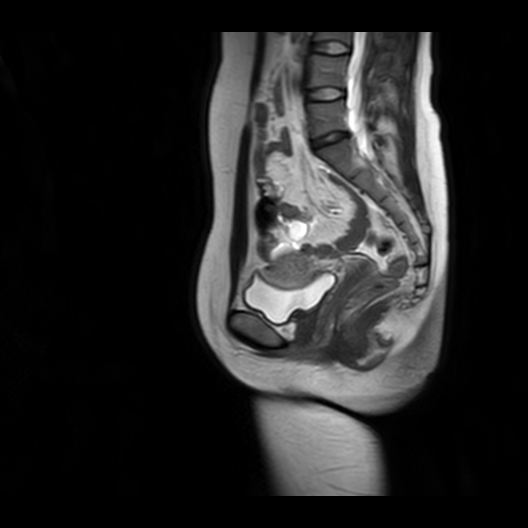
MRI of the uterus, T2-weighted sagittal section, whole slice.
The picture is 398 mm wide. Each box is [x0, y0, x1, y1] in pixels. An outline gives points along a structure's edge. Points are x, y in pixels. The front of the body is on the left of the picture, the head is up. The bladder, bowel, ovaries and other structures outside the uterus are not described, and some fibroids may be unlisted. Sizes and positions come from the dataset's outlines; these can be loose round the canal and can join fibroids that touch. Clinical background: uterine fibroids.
This image runs through the lateral part of the uterus. There is a 4 x 3 mm fibroid. This slice cuts it off-center.
[{"name": "uterus", "at": "outline 294,252 306,255 312,259 314,263 313,269 300,278 291,281 284,281 269,275 262,269 263,266 273,260 285,254"}, {"name": "fibroid", "at": "box [265, 267, 269, 270]"}]